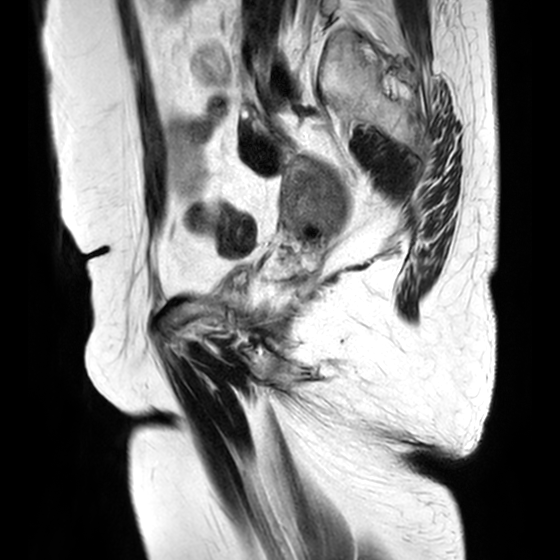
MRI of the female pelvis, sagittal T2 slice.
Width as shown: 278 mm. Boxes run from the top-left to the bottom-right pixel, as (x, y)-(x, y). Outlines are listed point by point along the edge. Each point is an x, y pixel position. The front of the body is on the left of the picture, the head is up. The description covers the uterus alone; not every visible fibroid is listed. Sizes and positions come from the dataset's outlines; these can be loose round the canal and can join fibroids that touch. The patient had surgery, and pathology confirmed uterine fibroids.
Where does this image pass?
The slice passes through the lateral part of the uterus, away from the endometrium.
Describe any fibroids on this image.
There is a 9 x 7 mm intramural fibroid at (310, 231).
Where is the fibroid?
Box (303, 224)-(319, 237).